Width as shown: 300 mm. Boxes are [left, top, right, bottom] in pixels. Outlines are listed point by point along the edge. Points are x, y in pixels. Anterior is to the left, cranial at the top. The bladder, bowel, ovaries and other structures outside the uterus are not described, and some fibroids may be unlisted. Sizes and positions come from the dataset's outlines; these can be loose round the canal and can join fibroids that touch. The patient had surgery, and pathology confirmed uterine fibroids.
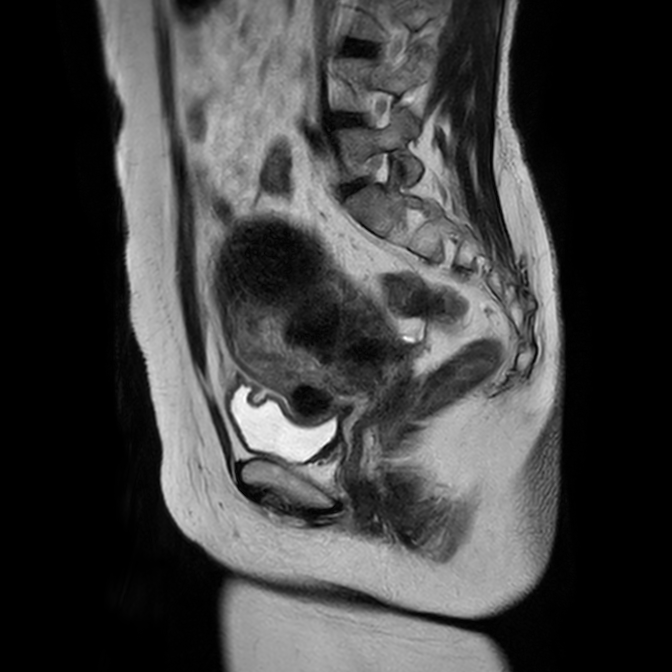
MRI of the uterus, sagittal T2 slice.
This image runs through the lateral part of the uterus, away from the endometrium. At least four fibroids are seen. Fibroid 1: 50 x 42 mm, T2 hypointense to the myometrium. Fibroid 2: 35 x 27 mm, T2 hypointense to the myometrium. Fibroid 3: 35 x 22 mm, heterogeneous T2 signal. Fibroid 4: 20 x 16 mm, intramural, T2 hypointense to the myometrium. Fibroid 1 is larger on neighboring slices.
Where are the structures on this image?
The uterus with any fibroids occupies outline 272,215 286,217 317,237 331,267 360,286 398,334 424,347 401,378 372,399 342,402 328,417 313,421 298,416 283,398 233,361 213,295 214,262 229,230.
Fibroid 1: outline 274,221 297,229 323,257 320,286 284,306 255,305 245,299 225,304 217,272 231,232 245,223.
Fibroid 2: outline 327,291 340,303 342,335 335,358 320,367 300,348 282,342 297,306.
Fibroid 3: outline 363,338 381,338 396,344 414,343 402,357 390,380 383,383 376,376 374,363 365,361 359,364 338,360 344,349 349,345 355,345.
Fibroid 4 occupies outline 301,386 327,387 334,394 330,406 315,418 304,417 291,404 292,391.